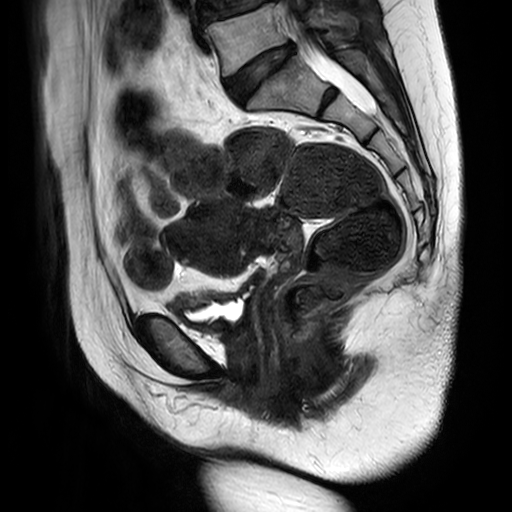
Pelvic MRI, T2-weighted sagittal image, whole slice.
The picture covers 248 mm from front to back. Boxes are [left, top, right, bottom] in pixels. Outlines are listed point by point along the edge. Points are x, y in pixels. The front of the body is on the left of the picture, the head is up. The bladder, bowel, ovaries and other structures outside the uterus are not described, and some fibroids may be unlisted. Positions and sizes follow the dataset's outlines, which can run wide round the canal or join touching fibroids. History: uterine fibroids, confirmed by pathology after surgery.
This image runs through the lateral part of the uterus, away from the endometrium. At least two fibroids are seen. Fibroid 1 at (178, 242): 1.6 x 1.2 cm, intramural/subserosal. Fibroid 2 at (201, 213): 1.5 x 1.0 cm, intramural/subserosal. Both are T2 hypointense to the myometrium. Fibroid 1 bulges the serosal contour.